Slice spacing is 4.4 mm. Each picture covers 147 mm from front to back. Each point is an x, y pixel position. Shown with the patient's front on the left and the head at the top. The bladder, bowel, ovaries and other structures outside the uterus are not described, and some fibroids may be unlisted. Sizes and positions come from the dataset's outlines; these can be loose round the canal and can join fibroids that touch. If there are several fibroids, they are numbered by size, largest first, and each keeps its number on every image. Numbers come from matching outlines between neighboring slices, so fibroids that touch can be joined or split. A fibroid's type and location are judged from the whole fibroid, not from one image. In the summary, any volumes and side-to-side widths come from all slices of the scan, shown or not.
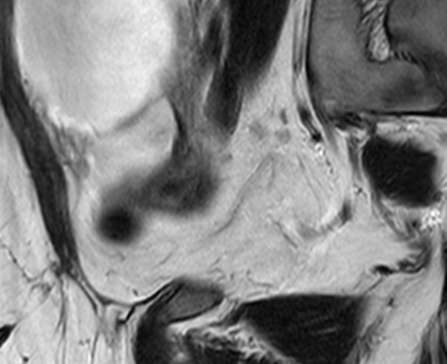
Pelvic MRI: 12 sagittal T2-weighted images, ordered from the patient's right to left.
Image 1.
The plane lies through the right lateral part of the uterus, away from the endometrium. One myoma is recorded on this image. Myoma 1: 1.2 x 1.1 cm, T2 hypointense to the myometrium. This slice cuts myoma 1 off-center. Points: myometrium (184, 184), myoma 1 (118, 227).
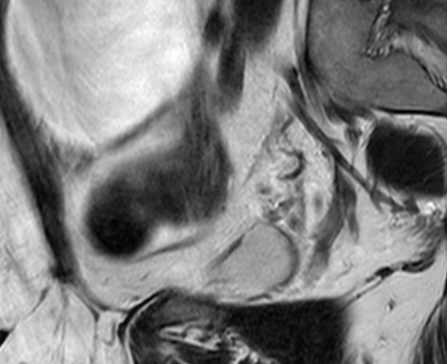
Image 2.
Level: through the right lateral part of the uterus. At least one myoma is seen. Myoma 1: 2.5 x 2.0 cm, T2 hypointense to the myometrium. Points: myometrium (187, 184), myoma 1 (118, 231).
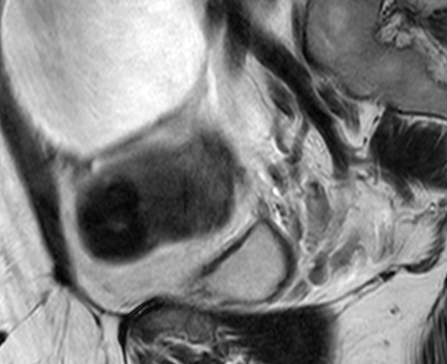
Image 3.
The slice passes through the right lateral part of the uterus. At least one myoma is seen. Myoma 1: 2.9 x 2.5 cm, intramural/subserosal, T2 hypointense to the myometrium. Points: myometrium (184, 193), myoma 1 (110, 222).
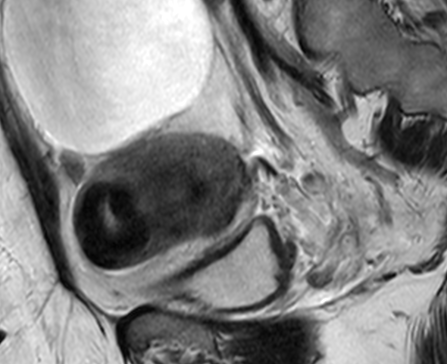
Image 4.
The plane lies through the right lateral part of the uterus. At least one myoma is seen. Myoma 1: 2.9 x 2.3 cm, intramural/subserosal, T2 hypointense to the myometrium. Points: myometrium (185, 185), myoma 1 (110, 233).
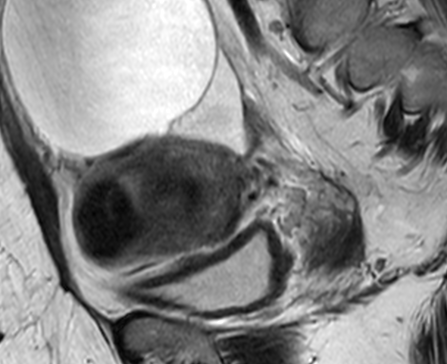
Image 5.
Level: through the right lateral part of the uterus, away from the endometrium. At least one myoma is seen. Myoma 1: 2.6 x 2.2 cm, intramural/subserosal, T2 hypointense to the myometrium. Points: myometrium (188, 194), myoma 1 (108, 218).
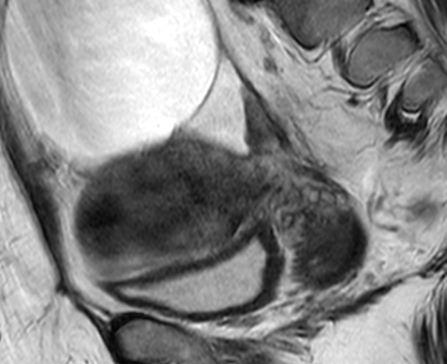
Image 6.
The slice passes through the right lateral part of the uterus, away from the endometrium. At least one myoma is seen. Myoma 1: 1.6 x 1.1 cm, T2 hypointense to the myometrium. Points: myometrium (187, 197), myoma 1 (106, 209).
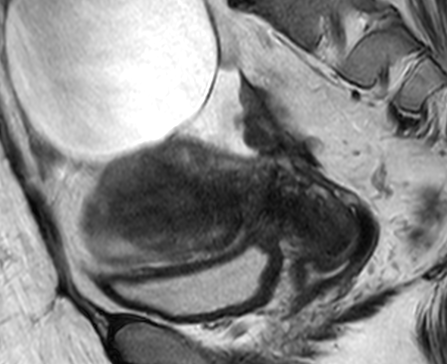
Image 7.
This image runs through the myometrium beside the endometrial canal. Points: myometrium (177, 203).
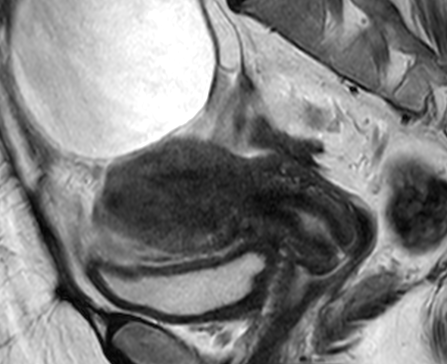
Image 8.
The plane lies through the cervix and its canal but beside the endometrium. One myoma is recorded on this image. Myoma 3: 6 x 5 mm, intramural. Points: myometrium (188, 199), endocervical canal (312, 224), myoma 3 (116, 199).
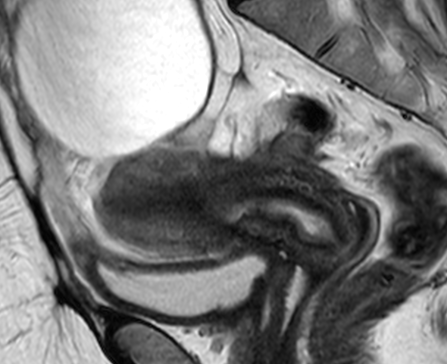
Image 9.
This image runs through the endometrial and endocervical canals. Points: myometrium (165, 203), endocervical canal (313, 230).
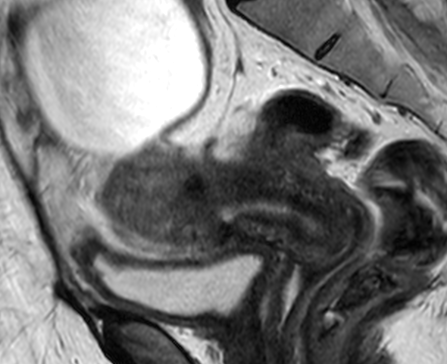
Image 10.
This image runs along the endocervical canal and up the endometrial canal. One myoma is recorded on this image. Myoma 2: 9 x 8 mm, intramural. Points: myometrium (143, 197), endometrial canal (274, 208), myoma 2 (193, 188).
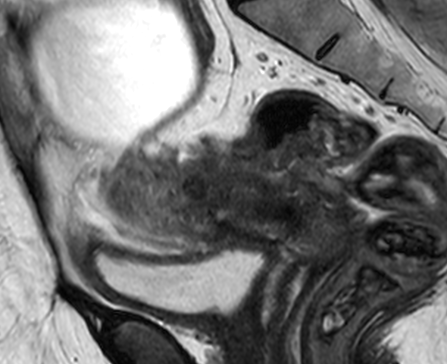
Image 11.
Level: through the myometrium beside the endometrial canal. One myoma is recorded on this image. Myoma 2: 9 x 8 mm, intramural, T2 hypointense to the myometrium. Points: myometrium (241, 199), myoma 2 (194, 187).
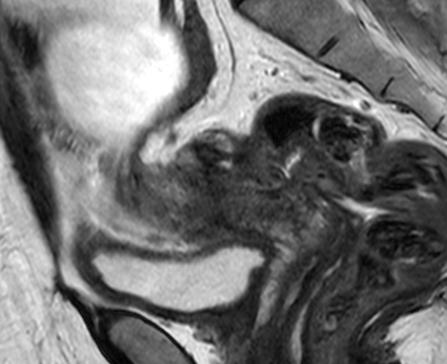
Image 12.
Level: through the left lateral part of the uterus. Points: myometrium (180, 197).
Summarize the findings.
- With any fibroids the uterus measures about 8.7 x 3.8 x 5.3 cm (two sagittal diameters x width) and 100 mL.
- At least three myomas are recorded.
- Myoma 1, the largest (image 3): 2.9 x 2.5 x 2.6 cm, intramural/subserosal, T2 hypointense to the myometrium.
- Myoma 2 (image 11): 9 x 8 mm, intramural, T2 hypointense to the myometrium.
- Myoma 3 (image 8): 6 x 5 mm, intramural.
- Total myoma volume is about 9 mL.